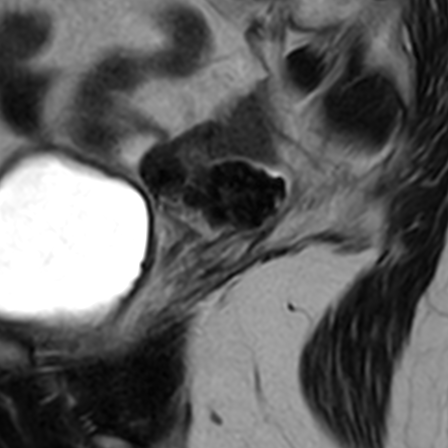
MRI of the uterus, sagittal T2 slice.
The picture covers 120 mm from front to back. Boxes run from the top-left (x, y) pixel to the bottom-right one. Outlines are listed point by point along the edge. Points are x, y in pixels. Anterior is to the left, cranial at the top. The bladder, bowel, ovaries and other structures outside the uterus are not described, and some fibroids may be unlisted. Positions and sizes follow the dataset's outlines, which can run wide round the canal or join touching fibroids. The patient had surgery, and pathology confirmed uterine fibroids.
The slice passes through fibroid tissue at the edge of the uterus. A 15 x 13 mm fibroid is seen. It is T2 hypointense to the myometrium.
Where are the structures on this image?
Fibroid: box (141, 143) to (190, 193).